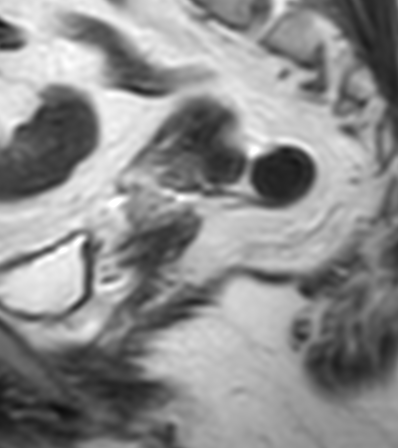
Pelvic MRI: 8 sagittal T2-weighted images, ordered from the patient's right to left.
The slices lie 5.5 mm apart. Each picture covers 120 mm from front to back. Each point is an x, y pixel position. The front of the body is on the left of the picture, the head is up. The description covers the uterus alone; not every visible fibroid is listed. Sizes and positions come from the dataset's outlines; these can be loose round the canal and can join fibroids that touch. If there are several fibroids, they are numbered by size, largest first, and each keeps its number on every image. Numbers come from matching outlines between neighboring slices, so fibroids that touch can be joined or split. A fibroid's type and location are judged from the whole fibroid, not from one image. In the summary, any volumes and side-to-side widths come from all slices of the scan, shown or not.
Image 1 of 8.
The plane lies through fibroid tissue at the edge of the uterus. At least one myoma is seen. Myoma 1 at (287, 176): 20 x 18 mm, at the posterior fundus.
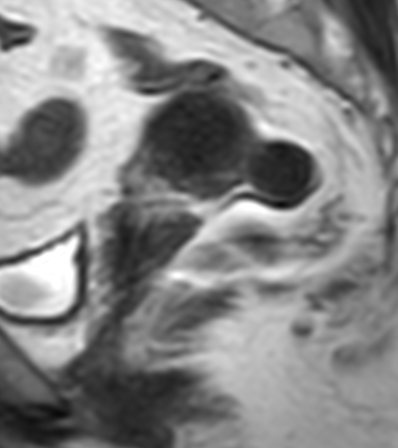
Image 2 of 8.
This image runs through the right lateral part of the uterus, away from the endometrium. One myoma is recorded on this image. Myoma 1 at (279, 171): 19 x 18 mm, at the posterior fundus.
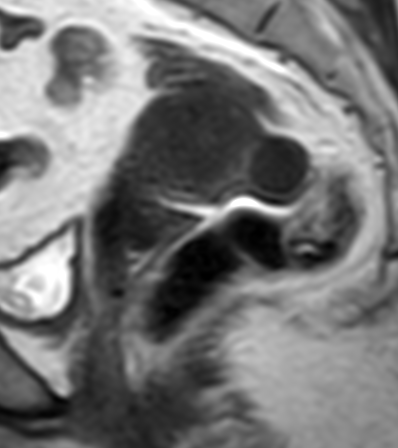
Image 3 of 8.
Level: through the myometrium beside the endometrial canal. One myoma is recorded on this image. Myoma 1 at (279, 166): 17 x 16 mm, in the posterior fundus.
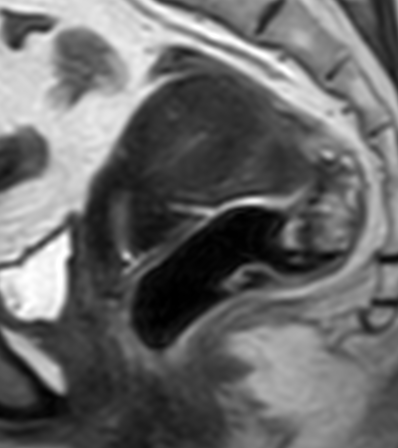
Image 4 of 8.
Level: through the endometrial and endocervical canals. One myoma is recorded on this image. Myoma 1 at (279, 164): 17 x 16 mm, at the posterior fundus. A 3 mm nabothian cyst is seen.
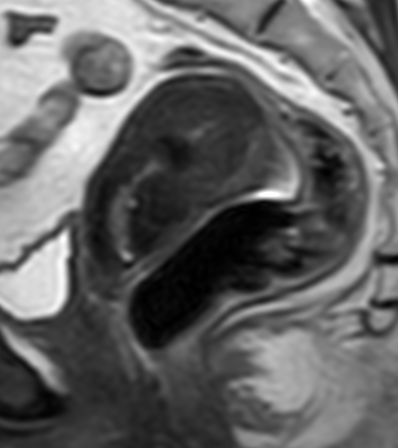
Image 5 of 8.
The plane lies through the endocervical canal and the edge of the endometrial canal. This slice shows at least two myomas. Myoma 1 at (266, 169): 14 x 13 mm, in the posterior fundus. Myoma 2 at (171, 151): 11 x 10 mm, intramural, T2 hypointense to the myometrium. There are nabothian cysts, up to 4 mm.
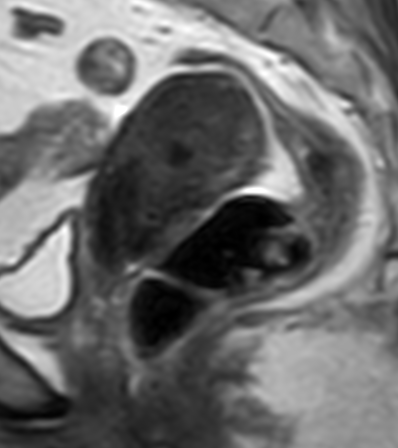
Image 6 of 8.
The slice passes through the myometrium, with the endometrium out of plane. One myoma is recorded on this image. Myoma 2 at (181, 154): 8 x 8 mm, intramural.
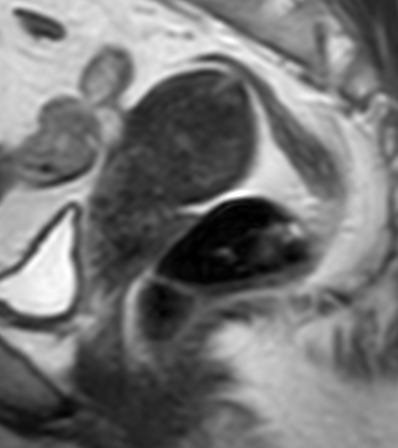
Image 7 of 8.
The slice passes through the left lateral part of the uterus, away from the endometrium.
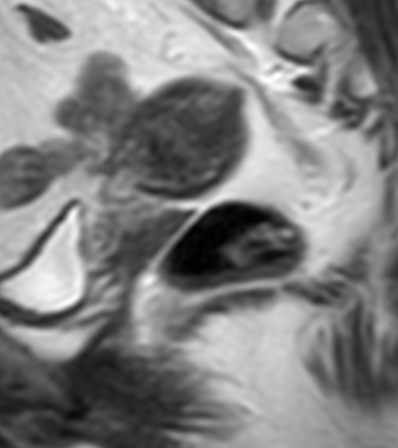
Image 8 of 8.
The slice passes through the left lateral part of the uterus.
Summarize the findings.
Retroverted uterus. With any fibroids the uterus measures about 78 x 53 x 44 mm (two sagittal diameters x width) and 70 mL. There are at least two myomas. Myoma 1, the largest (image 1): 20 x 18 mm, at the posterior fundus. Myoma 2 (image 5): 11 x 10 mm, intramural, T2 hypointense to the myometrium. Total myoma volume is about 6 mL. Nabothian cysts measure up to 4 mm.